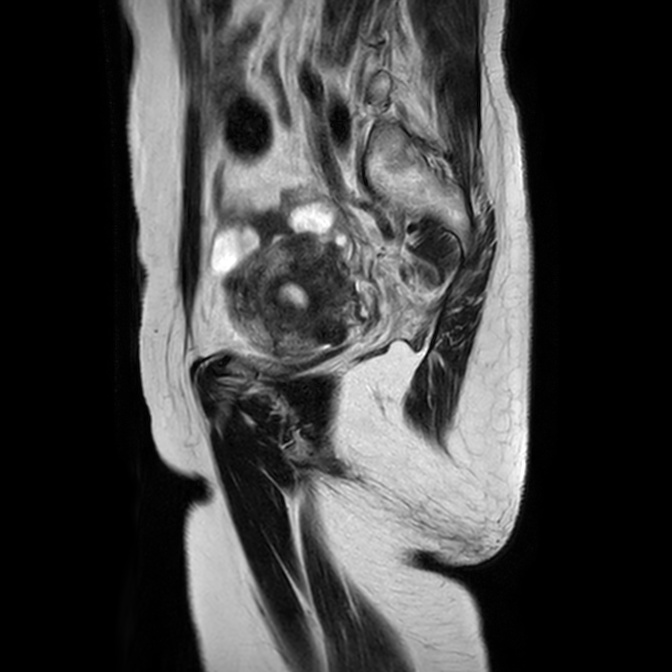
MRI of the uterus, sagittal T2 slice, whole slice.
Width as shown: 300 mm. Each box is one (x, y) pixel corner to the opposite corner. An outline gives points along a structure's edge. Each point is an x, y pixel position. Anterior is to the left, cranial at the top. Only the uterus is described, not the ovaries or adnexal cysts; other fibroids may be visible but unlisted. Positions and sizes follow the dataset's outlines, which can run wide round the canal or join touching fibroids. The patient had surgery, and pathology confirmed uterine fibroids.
The slice passes through the endometrial canal. This slice shows at least six leiomyomas. Leiomyoma 1: 1.5 x 1.2 cm, intramural, in the anterior body, T2 hypointense to the myometrium. Leiomyoma 2: 9 x 7 mm, intramural/subserosal, in the posterior fundus. Leiomyoma 3: 8 x 7 mm, intramural, at the posterior fundus. Leiomyoma 4: 6 x 6 mm, intramural/subserosal, in the anterior fundus. Leiomyoma 5: 6 x 5 mm, intramural, low in the posterior body, near the isthmus. Leiomyoma 6: 5 x 4 mm, intramural, in the posterior uterine body. Leiomyoma 1 lies 10 mm from the endometrium.
[{"name": "uterus with any fibroids", "at": "box (222, 230) to (355, 359)"}, {"name": "endometrial canal", "at": "box (279, 283) to (307, 308)"}, {"name": "leiomyoma 1", "at": "box (317, 317) to (346, 345)"}, {"name": "leiomyoma 2", "at": "box (222, 277) to (241, 290)"}, {"name": "leiomyoma 3", "at": "box (241, 284) to (257, 298)"}, {"name": "leiomyoma 4", "at": "box (272, 346) to (285, 358)"}, {"name": "leiomyoma 5", "at": "box (333, 275) to (345, 287)"}, {"name": "leiomyoma 6", "at": "box (288, 260) to (297, 270)"}]